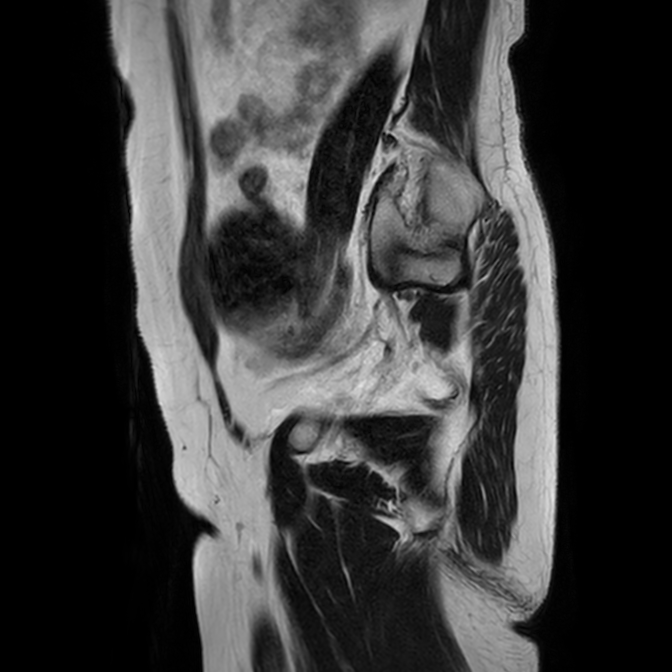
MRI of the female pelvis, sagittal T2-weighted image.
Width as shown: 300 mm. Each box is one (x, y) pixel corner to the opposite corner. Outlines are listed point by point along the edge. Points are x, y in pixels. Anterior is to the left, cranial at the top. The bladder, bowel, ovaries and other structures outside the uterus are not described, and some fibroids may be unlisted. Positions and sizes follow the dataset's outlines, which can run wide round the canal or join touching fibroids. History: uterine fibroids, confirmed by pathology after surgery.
Findings: This image runs through fibroid tissue at the edge of the uterus. A 5.6 x 4.2 cm fibroid is seen. It is larger on neighboring slices. It is T2 hypointense to the myometrium.
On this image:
- Fibroid: box (208, 208) to (303, 331)
Impression: Uterine fibroid, 5.6 x 4.2 cm in this plane.